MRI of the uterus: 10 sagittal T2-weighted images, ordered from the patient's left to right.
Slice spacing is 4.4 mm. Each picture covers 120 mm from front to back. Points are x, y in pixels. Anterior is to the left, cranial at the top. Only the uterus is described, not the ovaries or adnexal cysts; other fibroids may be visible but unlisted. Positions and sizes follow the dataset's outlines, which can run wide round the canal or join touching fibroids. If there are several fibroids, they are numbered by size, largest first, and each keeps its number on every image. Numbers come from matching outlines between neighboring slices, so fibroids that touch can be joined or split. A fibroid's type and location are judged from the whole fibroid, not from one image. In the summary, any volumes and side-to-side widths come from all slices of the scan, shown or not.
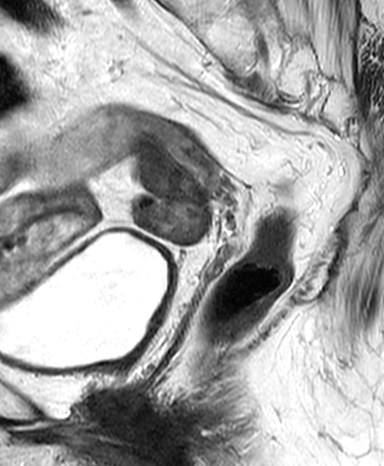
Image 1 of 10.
The slice passes through the left lateral part of the uterus, away from the endometrium.
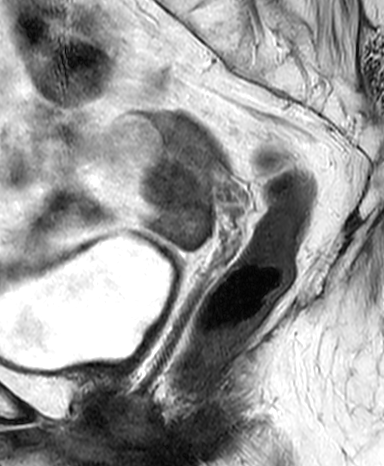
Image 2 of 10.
The slice passes through the left lateral part of the uterus, away from the endometrium.
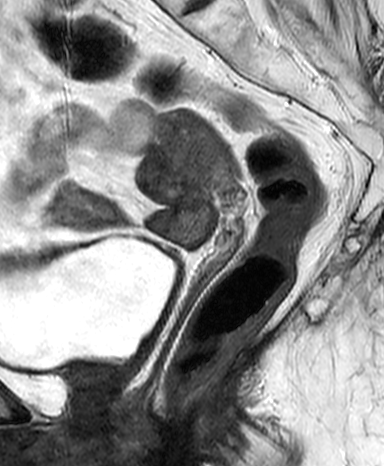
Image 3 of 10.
This image runs through the left lateral part of the uterus, away from the endometrium.
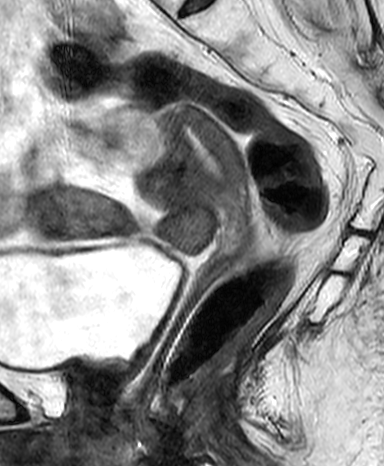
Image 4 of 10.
The plane lies through the endometrial canal. One fibroid is recorded on this image. Fibroid 2 at (182, 168): 5 x 3 mm, in the anterior body.
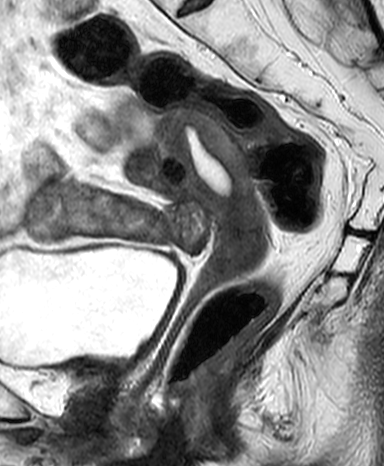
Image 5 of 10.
Level: through the endometrial canal. One fibroid is recorded on this image. Fibroid 2 at (174, 171): 9 x 6 mm, intramural/subserosal, in the anterior uterine body.
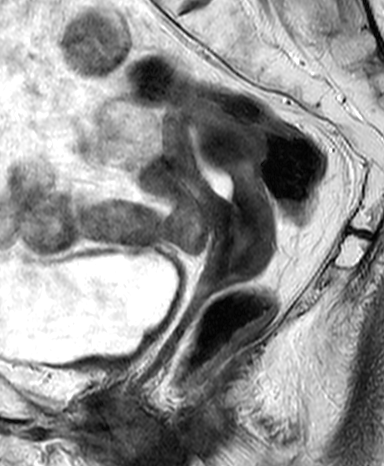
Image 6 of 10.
The slice passes along the endocervical canal and up the endometrial canal. One fibroid is recorded on this image. Fibroid 1 at (223, 148): 14 x 11 mm, in the posterior body, T2 hypointense to the myometrium. Fibroid 1 is larger on neighboring slices.
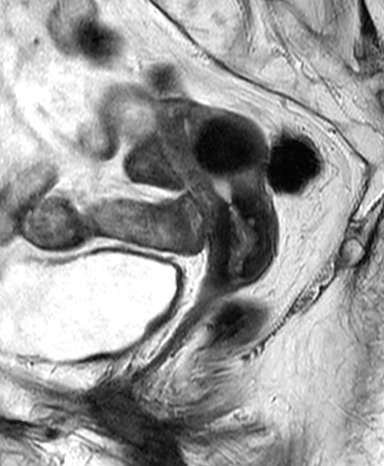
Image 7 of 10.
The plane lies through the endocervical canal and the edge of the endometrial canal. One fibroid is recorded on this image. Fibroid 1 at (222, 147): 21 x 19 mm, intramural/subserosal, in the posterior body, T2 hypointense to the myometrium. There is a nabothian cyst of 2 mm.
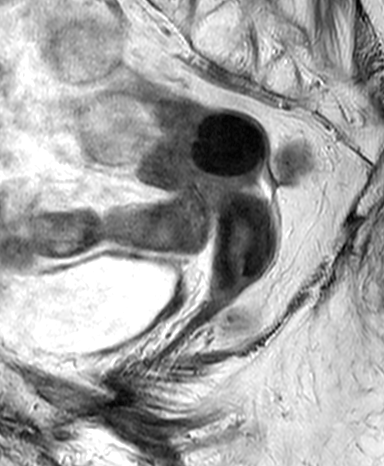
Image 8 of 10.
The plane lies through the cervix and its canal but beside the endometrium. At least one fibroid is seen. Fibroid 1 at (227, 146): 22 x 20 mm, intramural/subserosal, in the posterior body, T2 hypointense to the myometrium.
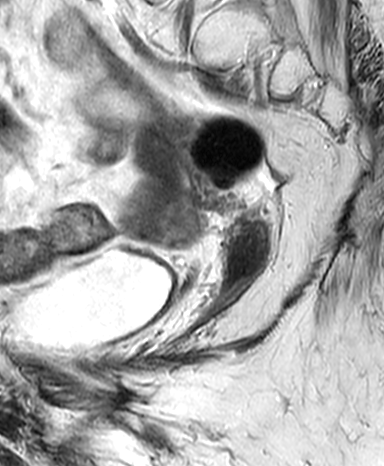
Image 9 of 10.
Level: through the right lateral part of the uterus. At least one fibroid is seen. Fibroid 1 at (225, 148): 22 x 22 mm, intramural/subserosal, in the posterior body, T2 hypointense to the myometrium.
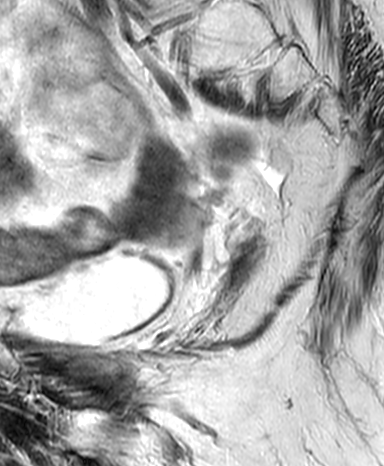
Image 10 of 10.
The plane lies through a fibroid, away from the endometrium. One fibroid is recorded on this image. Fibroid 1 at (233, 152): 18 x 15 mm, intramural/subserosal, in the posterior uterine body.
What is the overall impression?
- With any fibroids the uterus measures about 59 x 32 x 44 mm (two sagittal diameters x width) and 30 mL.
- At least two fibroids are recorded.
- Fibroid 1, the largest (image 9): 22 x 22 x 22 mm, intramural/subserosal, in the posterior uterine body, T2 hypointense to the myometrium.
- Fibroid 2 (image 5): 9 x 6 mm, intramural/subserosal, in the anterior body.
- Total fibroid volume is about 6 mL.
- One nabothian cyst of 2 mm.